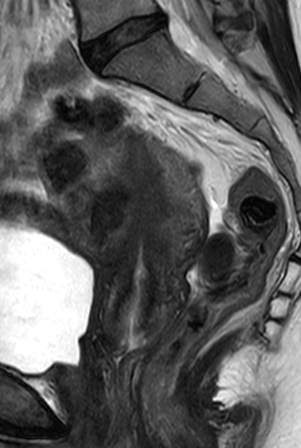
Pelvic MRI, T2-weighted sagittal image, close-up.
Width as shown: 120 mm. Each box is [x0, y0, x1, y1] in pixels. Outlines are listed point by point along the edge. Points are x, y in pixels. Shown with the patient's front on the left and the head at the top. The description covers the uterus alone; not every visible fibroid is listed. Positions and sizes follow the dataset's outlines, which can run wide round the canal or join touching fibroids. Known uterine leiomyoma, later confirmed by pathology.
The plane lies along the endocervical canal and up the endometrial canal. Four myomas are recorded on this image. Myoma 1: 2.1 x 1.8 cm, at the anterior fundus, T2 hypointense to the myometrium. Myoma 2: 2.1 x 1.5 cm, low in the posterior body, near the isthmus, T2 hypointense to the myometrium. Myoma 3: 2.2 x 1.7 cm, intramural, in the anterior body, T2 hypointense to the myometrium. Myoma 4: 7 x 6 mm, in the posterior body just below the fundus.
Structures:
- Uterus with any fibroids: outline 131,129 152,136 186,164 201,164 192,179 207,234 232,239 234,265 224,281 211,282 194,259 183,271 169,319 142,343 112,350 102,335 104,263 68,234 43,158 59,144
- Endometrial and endocervical canal: outline 140,242 142,243 142,262 147,273 146,277 139,282 142,291 144,312 135,341 124,344 119,341 119,316 123,307 134,292 134,269 139,259
- Myoma 1: outline 65,142 83,149 88,156 88,166 77,180 59,192 50,183 43,158 51,147
- Myoma 2: outline 220,234 232,239 234,265 231,274 224,281 211,282 200,269 200,256 203,245
- Myoma 3: outline 95,191 123,191 129,195 128,201 122,208 123,220 121,225 108,235 91,232 91,212
- Myoma 4: box [187, 161, 202, 177]